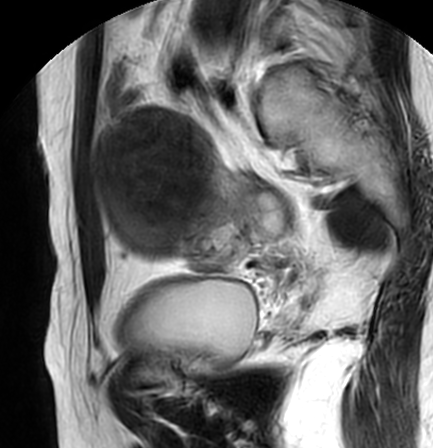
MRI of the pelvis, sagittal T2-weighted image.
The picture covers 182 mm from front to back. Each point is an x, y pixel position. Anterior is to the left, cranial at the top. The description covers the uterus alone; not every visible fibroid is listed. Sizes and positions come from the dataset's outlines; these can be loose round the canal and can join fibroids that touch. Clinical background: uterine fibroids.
The plane lies through the lateral part of the uterus. A 49 x 42 mm leiomyoma is seen. This slice cuts it off-center. On T2 it is hypointense relative to the myometrium.